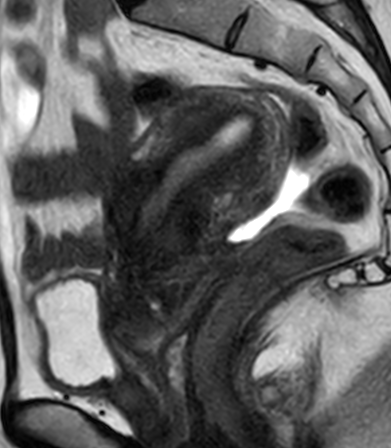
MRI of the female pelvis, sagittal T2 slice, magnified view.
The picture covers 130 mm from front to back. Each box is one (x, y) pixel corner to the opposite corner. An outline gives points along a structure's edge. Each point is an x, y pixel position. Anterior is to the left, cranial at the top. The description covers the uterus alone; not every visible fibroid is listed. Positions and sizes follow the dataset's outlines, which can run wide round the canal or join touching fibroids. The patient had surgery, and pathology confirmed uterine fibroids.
The slice passes through the endometrial canal. There is a nabothian cyst of 2 mm.
The uterus lies at outline 205,88 270,97 282,109 291,159 272,203 238,222 207,254 191,285 188,317 148,352 121,339 110,323 106,190 116,164 156,114.
The endometrial canal occupies outline 238,117 250,120 248,136 217,159 191,172 157,217 141,245 136,243 135,233 139,217 163,182 167,160 176,153 203,147 229,121.
The nabothian cyst is seen at box (152, 304) to (158, 308).